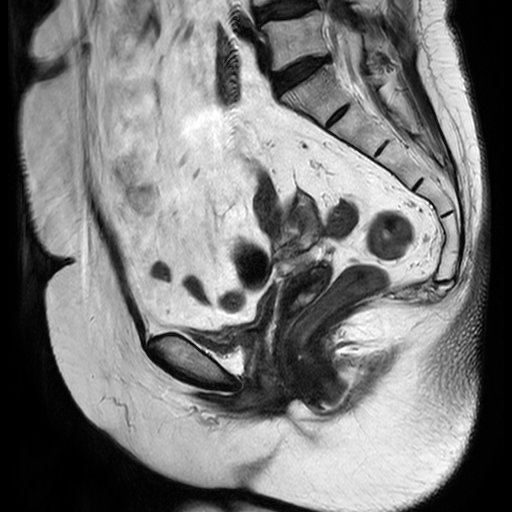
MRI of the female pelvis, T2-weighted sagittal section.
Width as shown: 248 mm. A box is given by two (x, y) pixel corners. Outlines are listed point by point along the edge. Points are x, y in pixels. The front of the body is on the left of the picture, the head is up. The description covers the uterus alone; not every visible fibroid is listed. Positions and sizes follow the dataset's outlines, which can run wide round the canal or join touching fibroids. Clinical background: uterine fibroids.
The plane lies through the lateral part of the uterus.
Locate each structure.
The uterus (part 1) lies at box (271, 194)-(320, 262).
The uterus (part 2) occupies box (277, 262)-(328, 315).